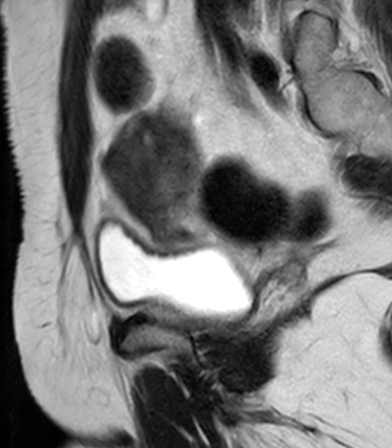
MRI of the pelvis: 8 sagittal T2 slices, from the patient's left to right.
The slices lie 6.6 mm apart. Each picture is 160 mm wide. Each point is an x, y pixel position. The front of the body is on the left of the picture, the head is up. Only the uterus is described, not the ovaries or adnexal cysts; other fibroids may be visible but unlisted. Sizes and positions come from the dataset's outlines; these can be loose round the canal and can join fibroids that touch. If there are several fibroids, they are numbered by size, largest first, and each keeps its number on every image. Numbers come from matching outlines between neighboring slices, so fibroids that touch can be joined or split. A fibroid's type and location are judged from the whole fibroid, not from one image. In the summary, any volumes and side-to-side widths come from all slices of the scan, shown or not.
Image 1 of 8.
The plane lies through the myometrium, at the margin of the endometrial canal. Points: myometrium (155, 182), endometrium (147, 138).
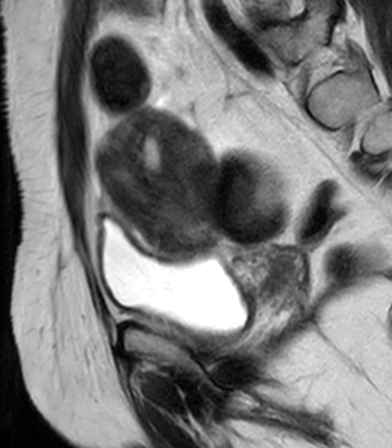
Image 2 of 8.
The slice passes through the endometrial canal. Points: myometrium (176, 209), endometrium (150, 152).
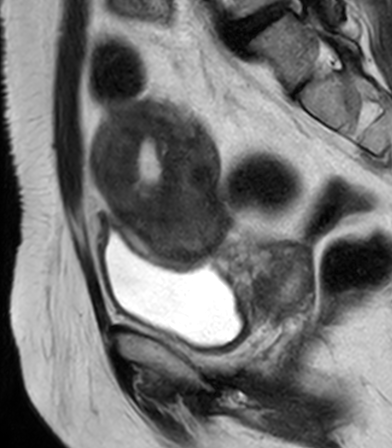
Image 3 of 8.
Level: through the endometrial canal. One fibroid is recorded on this image. Fibroid 1: 10 x 8 mm, intramural, in the posterior uterine body, T2 hypointense to the myometrium. Points: myometrium (178, 219), endometrium (150, 169), fibroid 1 (202, 174).
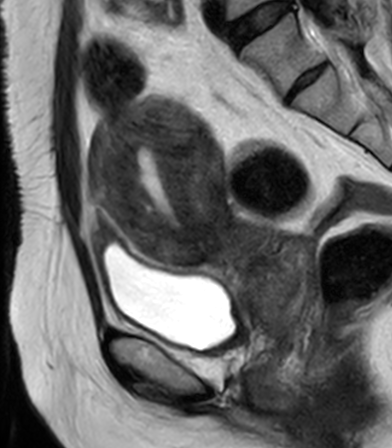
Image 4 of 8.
Level: through the endometrial canal. At least one fibroid is seen. Fibroid 2: 1.1 x 0.6 cm, intramural, in the posterior body just below the fundus. Points: myometrium (266, 263), endometrium (151, 176), fibroid 2 (179, 152).
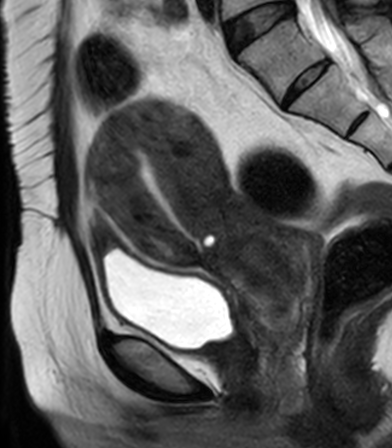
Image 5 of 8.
Level: through the endometrial canal. At least one fibroid is seen. Fibroid 2: 9 x 8 mm, intramural, high in the posterior body, near the fundus. A 5 mm nabothian cyst is seen. Points: myometrium (257, 257), endometrium (146, 173), fibroid 2 (182, 149), nabothian cyst (209, 240).
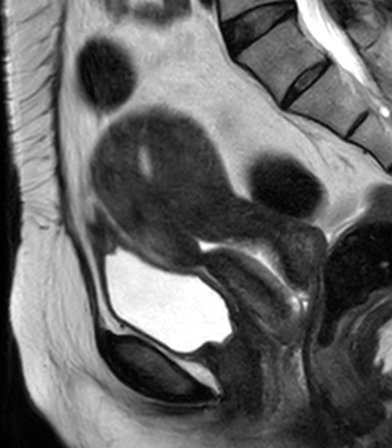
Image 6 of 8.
The plane lies through the endometrial and endocervical canals. At least three nabothian cysts are seen, the largest 7 mm. Points: myometrium (188, 192), endocervical canal (262, 256), endometrium (144, 156), nabothian cyst (295, 300), nabothian cyst (302, 295), nabothian cyst (304, 303).
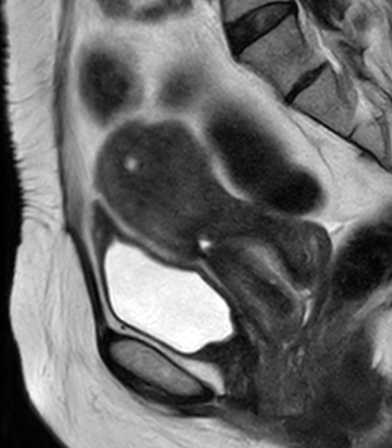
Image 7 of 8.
The slice passes through the endometrial and endocervical canals. At least two nabothian cysts are seen, the largest 3 mm. Points: myometrium (173, 198), endocervical canal (262, 256), endometrium (part 1) (131, 163), endometrium (part 2) (204, 244), nabothian cyst (271, 281), nabothian cyst (307, 291).
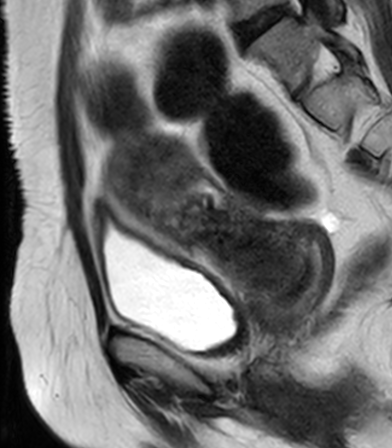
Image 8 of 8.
The plane lies through the right lateral part of the uterus, away from the endometrium. Points: myometrium (156, 178).
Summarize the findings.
The uterus is anteverted. The uterus measures 11.6 x 6.7 cm on its largest sagittal section. At least two fibroids are recorded. Fibroid 1, the largest (image 3): 10 x 8 mm, intramural, in the posterior uterine body, T2 hypointense to the myometrium. Fibroid 2 (image 5): 9 x 8 mm, intramural, high in the posterior body, near the fundus. Nabothian cysts are present, up to 7 mm.